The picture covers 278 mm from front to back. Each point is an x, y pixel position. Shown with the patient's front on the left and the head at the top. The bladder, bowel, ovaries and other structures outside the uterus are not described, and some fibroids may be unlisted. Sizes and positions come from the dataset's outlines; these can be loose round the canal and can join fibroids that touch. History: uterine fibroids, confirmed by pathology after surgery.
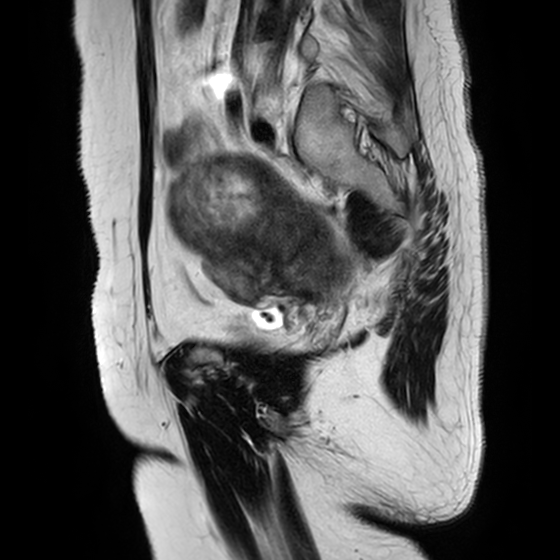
MRI of the female pelvis, sagittal T2-weighted image, full field of view.
The plane lies through the lateral part of the uterus. There is a 4.9 x 4.4 cm intramural fibroid. It lies within the myometrium and reaches the serosal surface. It is heterogeneous on T2, with areas of lower and higher signal.